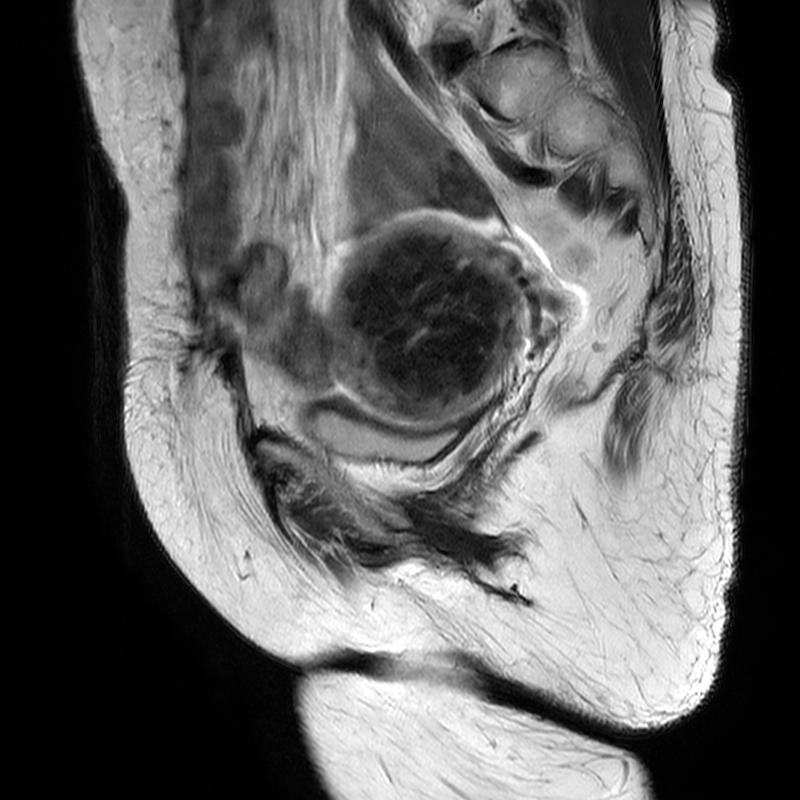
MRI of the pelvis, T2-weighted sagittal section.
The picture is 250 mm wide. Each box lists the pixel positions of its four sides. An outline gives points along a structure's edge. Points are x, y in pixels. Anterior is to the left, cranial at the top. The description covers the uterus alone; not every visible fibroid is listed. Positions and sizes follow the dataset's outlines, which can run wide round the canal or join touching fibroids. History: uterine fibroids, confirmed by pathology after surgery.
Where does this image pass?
The plane lies through the lateral part of the uterus.
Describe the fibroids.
A 5.4 x 5.0 cm myoma is seen. On T2 it is hypointense relative to the myometrium.
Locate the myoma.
Box left=344, top=235, right=503, bottom=406.